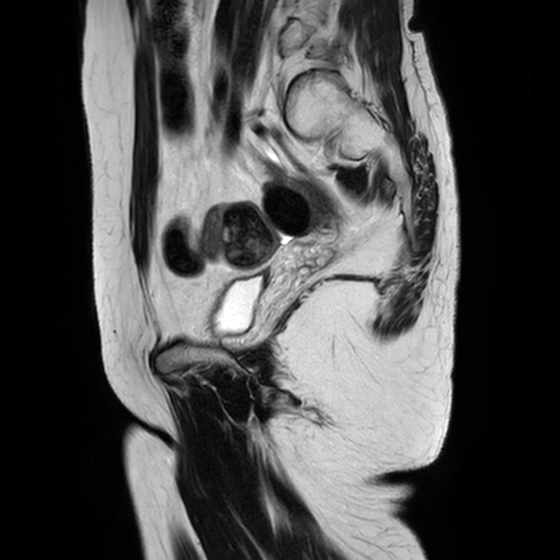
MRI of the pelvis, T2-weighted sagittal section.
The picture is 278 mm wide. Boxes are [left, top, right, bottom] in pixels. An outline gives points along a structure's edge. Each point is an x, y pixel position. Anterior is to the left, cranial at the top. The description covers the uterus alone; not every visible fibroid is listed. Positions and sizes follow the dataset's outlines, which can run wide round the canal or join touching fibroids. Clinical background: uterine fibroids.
This image runs through the lateral part of the uterus. There is a 29 x 21 mm intramural/subserosal fibroid at (288, 210). It bulges the serosal contour. It is hypointense to the myometrium on T2.